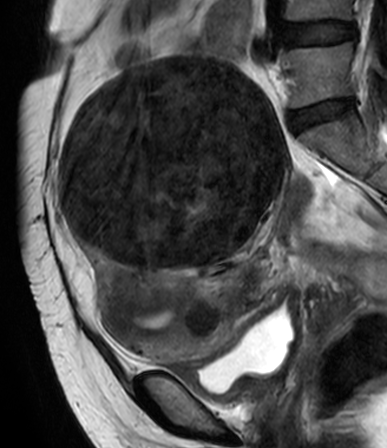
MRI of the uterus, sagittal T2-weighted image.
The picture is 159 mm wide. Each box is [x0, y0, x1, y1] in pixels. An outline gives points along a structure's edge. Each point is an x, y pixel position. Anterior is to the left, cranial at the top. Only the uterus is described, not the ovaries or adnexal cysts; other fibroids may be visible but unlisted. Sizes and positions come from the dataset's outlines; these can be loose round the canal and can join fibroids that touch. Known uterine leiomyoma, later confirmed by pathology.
Level: through the endometrial canal. This slice shows at least two fibroids. Fibroid 1 at (177, 163): 9.8 x 8.8 cm. Fibroid 2 at (202, 320): 1.6 x 1.4 cm, intramural, in the anterior body. Both are T2 hypointense to the myometrium.